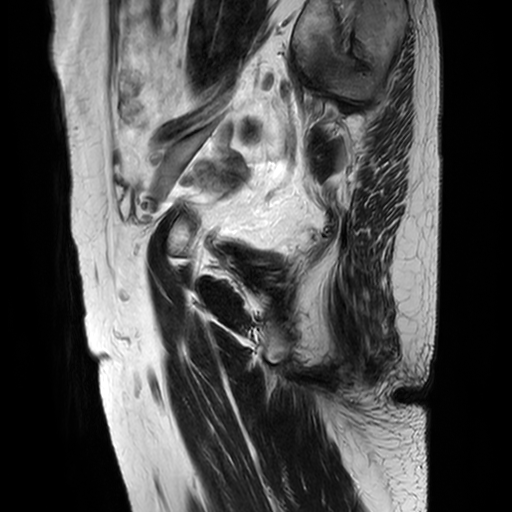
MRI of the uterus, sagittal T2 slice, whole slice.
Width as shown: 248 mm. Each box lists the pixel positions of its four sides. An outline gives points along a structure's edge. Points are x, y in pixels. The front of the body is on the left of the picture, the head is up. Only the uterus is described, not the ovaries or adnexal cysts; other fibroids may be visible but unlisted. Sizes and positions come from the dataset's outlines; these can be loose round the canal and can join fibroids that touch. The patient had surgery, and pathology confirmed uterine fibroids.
The plane lies through the lateral part of the uterus, away from the endometrium.
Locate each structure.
The whole uterus occupies outline (221, 148) (230, 148) (236, 151) (245, 161) (249, 175) (243, 184) (234, 189) (229, 191) (209, 191) (195, 183) (193, 176) (194, 166) (197, 163) (213, 158).